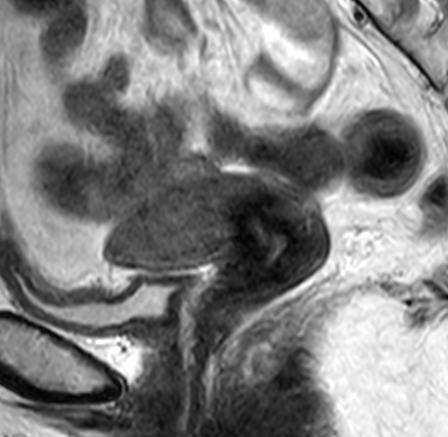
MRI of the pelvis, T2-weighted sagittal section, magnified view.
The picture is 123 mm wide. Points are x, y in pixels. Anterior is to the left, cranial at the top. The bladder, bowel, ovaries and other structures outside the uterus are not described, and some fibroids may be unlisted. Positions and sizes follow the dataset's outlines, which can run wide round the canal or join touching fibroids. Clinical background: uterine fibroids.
The slice passes through the endocervical canal, with the endometrium out of plane.
The myometrium is seen at (211, 218).
Endocervical canal: (276, 242).